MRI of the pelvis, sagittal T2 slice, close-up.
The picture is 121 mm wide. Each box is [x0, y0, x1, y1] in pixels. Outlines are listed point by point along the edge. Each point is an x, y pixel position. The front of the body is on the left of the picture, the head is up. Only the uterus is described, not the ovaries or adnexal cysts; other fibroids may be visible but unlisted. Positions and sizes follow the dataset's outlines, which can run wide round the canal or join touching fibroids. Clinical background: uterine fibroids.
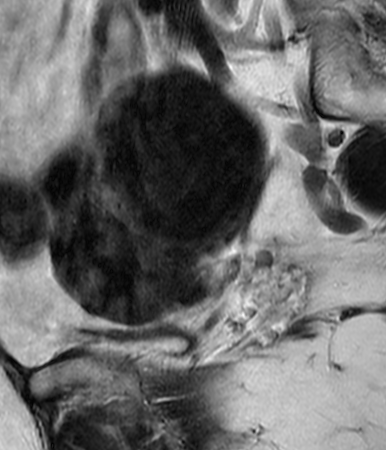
This image runs through the lateral part of the uterus, away from the endometrium. Two fibroids are recorded on this image. Fibroid 1: 54 x 50 mm, intramural/subserosal. Fibroid 2: 18 x 13 mm, intramural. Both are T2 hypointense to the myometrium.
The whole uterus occupies outline 174,64 216,83 254,120 268,147 267,175 242,235 211,256 193,257 196,267 210,267 202,299 172,304 147,323 114,322 80,308 60,283 50,251 52,208 39,173 96,125 99,107 117,87.
Fibroid 1 lies at outline 176,75 194,75 210,88 250,122 256,140 235,215 200,241 150,232 125,187 102,183 101,145 118,107 141,80.
Fibroid 2: outline 72,152 90,156 91,171 83,190 69,203 63,204 53,198 47,187 46,175 55,160.